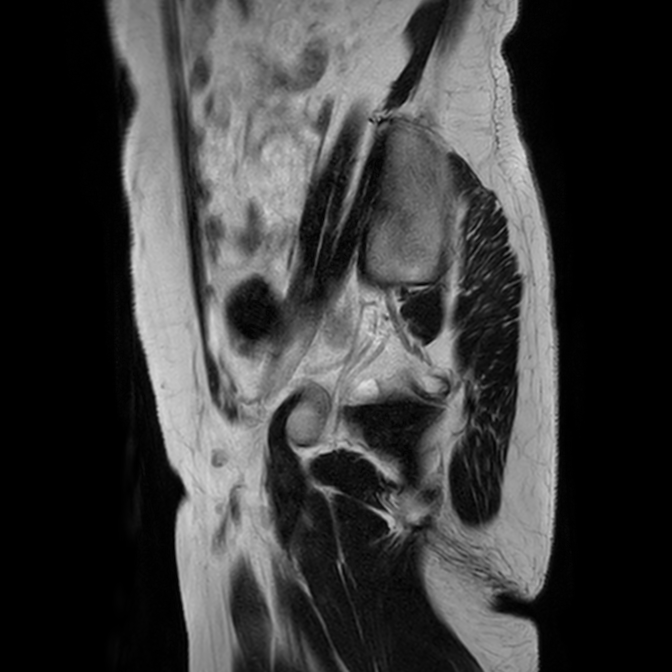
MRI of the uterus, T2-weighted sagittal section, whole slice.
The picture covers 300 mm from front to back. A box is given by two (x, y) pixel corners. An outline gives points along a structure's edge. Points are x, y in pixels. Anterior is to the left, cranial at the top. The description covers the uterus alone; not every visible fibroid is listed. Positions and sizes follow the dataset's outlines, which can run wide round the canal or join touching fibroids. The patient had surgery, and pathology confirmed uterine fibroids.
This image runs through fibroid tissue at the edge of the uterus. A 29 x 25 mm myoma is seen at (252, 309). On T2 it is hypointense relative to the myometrium.